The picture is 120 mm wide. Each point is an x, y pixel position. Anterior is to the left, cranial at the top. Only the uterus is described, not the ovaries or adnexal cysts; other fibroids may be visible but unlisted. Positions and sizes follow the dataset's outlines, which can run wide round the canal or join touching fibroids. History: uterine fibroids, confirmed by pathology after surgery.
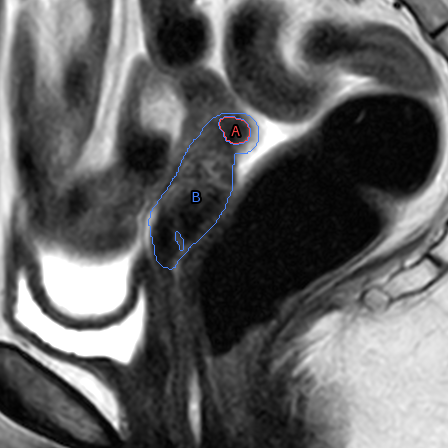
MRI of the pelvis, T2-weighted sagittal section, with lettered outlines.
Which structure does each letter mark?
A: fibroid
B: myometrium and cervical stroma
The slice passes through the cervix and its canal but beside the endometrium. A 9 x 7 mm fibroid is seen at (236, 130). It is larger on neighboring slices.